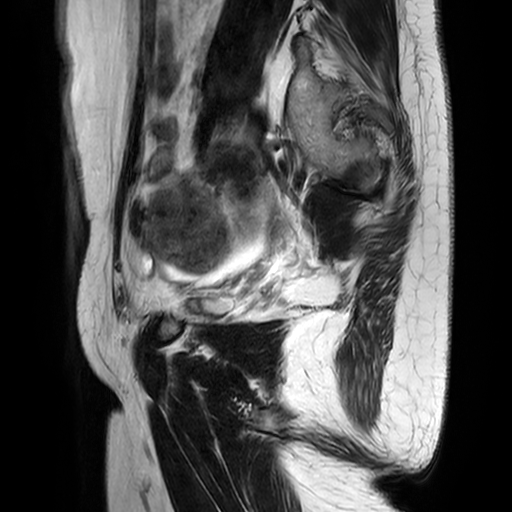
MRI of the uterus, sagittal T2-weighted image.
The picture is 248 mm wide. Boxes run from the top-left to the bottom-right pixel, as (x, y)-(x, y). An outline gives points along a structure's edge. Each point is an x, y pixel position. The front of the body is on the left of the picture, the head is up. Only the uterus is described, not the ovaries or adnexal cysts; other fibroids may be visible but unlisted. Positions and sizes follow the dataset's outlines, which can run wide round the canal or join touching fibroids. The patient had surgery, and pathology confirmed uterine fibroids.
The slice passes through the lateral part of the uterus. This slice shows at least two fibroids. Fibroid 1: 4.2 x 3.2 cm. Fibroid 2: 2.8 x 2.5 cm. Both are T2 hypointense to the myometrium. Fibroid 1 is larger on neighboring slices.
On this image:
- Uterus: outline (224, 142) (245, 146) (260, 158) (272, 184) (272, 209) (257, 236) (247, 245) (234, 247) (221, 263) (205, 271) (183, 269) (139, 240) (132, 210) (140, 198)
- Fibroid 1: outline (164, 204) (199, 205) (213, 209) (222, 221) (223, 242) (220, 249) (208, 259) (194, 264) (186, 258) (166, 257) (154, 250) (144, 238) (145, 208)
- Fibroid 2: outline (234, 146) (245, 146) (252, 152) (255, 185) (243, 196) (235, 193) (234, 185) (229, 181) (212, 185) (201, 176) (202, 171) (219, 155)